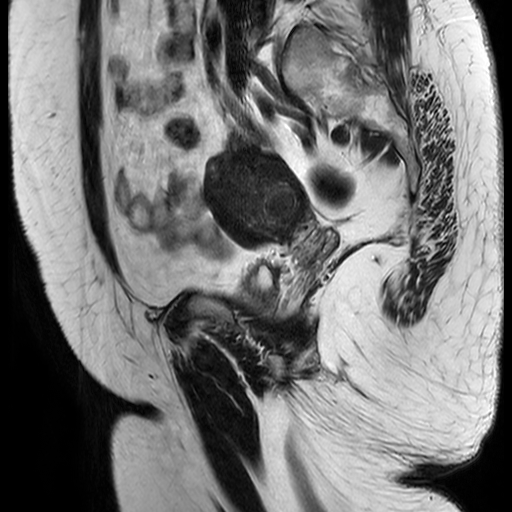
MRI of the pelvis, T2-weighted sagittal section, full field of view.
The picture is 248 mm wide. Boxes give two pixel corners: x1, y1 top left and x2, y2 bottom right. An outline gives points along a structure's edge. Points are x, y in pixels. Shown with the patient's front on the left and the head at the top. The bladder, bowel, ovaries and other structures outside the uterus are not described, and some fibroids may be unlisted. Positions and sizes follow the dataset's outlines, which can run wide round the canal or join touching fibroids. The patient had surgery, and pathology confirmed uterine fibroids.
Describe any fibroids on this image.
An intramural fibroid at (281, 202) measures 1.6 x 1.4 cm. It is larger on neighboring slices. It is about isointense to the myometrium on T2.
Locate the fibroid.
Box x1=264 y1=189 x2=295 y2=216.
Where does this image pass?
This image runs through the lateral part of the uterus, away from the endometrium.